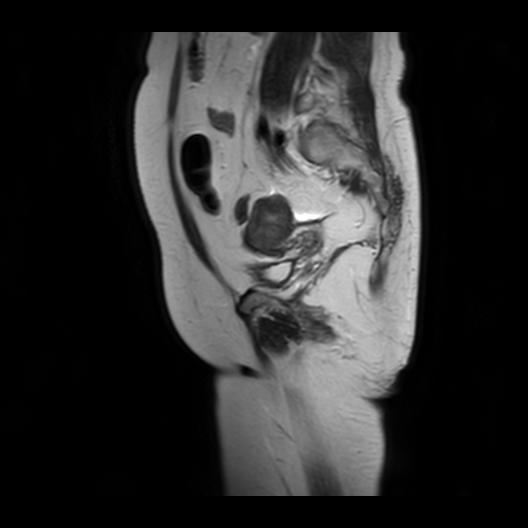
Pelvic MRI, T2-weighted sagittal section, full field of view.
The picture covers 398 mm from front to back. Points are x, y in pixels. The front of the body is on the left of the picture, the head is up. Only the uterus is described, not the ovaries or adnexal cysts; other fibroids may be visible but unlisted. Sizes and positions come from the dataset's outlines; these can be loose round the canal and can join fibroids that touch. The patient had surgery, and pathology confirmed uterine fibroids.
This image runs through the lateral part of the uterus, away from the endometrium. An intramural/subserosal myoma measures 18 x 16 mm. It is T2 isointense to the myometrium.
The myometrium lies at (264, 230).
The myoma lies at (276, 204).